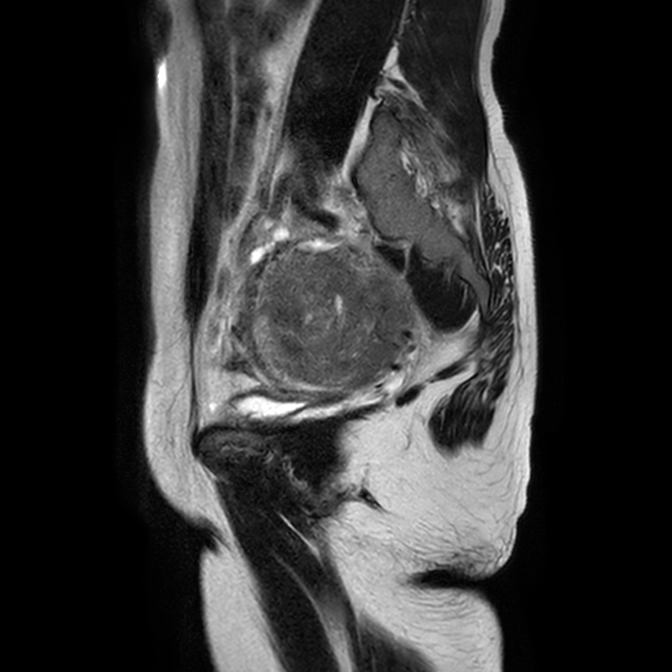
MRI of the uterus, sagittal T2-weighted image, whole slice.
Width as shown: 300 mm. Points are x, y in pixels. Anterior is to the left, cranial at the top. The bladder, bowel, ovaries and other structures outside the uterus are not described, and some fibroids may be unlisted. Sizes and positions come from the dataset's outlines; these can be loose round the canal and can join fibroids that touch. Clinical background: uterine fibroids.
The plane lies through the lateral part of the uterus. A 7.3 x 6.8 cm myoma is seen. It is about isointense to the myometrium on T2.
The myometrium is seen at (241, 329).
Myoma: (325, 315).